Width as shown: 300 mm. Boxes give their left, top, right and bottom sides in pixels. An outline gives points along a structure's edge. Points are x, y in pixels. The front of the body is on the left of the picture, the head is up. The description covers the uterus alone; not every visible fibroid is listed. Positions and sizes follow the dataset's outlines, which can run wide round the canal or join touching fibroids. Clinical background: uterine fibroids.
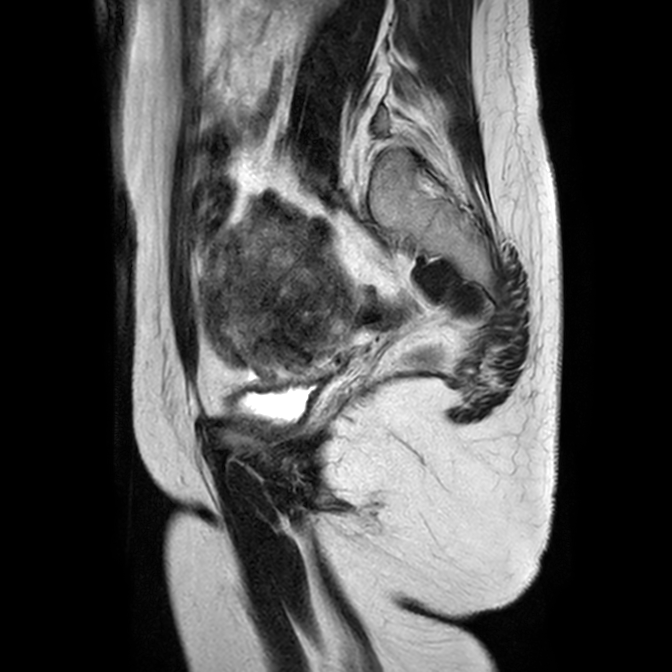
MRI of the female pelvis, T2-weighted sagittal section, whole slice.
The slice passes through a fibroid, away from the endometrium. A leiomyoma measures 7.5 x 7.0 cm. It is heterogeneous on T2, with areas of lower and higher signal.